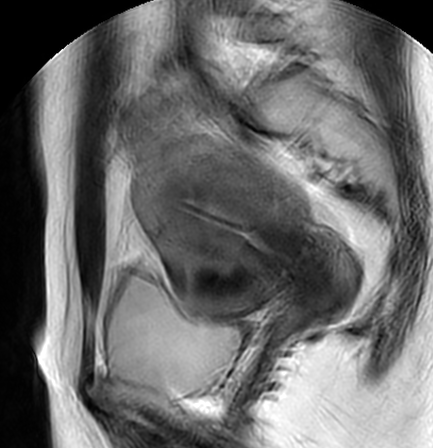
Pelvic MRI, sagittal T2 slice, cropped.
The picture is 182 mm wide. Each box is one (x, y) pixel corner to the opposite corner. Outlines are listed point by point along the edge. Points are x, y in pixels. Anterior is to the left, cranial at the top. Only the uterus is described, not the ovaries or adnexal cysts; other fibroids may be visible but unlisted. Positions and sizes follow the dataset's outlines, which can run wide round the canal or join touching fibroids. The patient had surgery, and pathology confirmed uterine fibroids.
Findings: The slice passes through the body of the uterus and its endometrium. A fibroid in the anterior body just above the isthmus measures 26 x 15 mm. This slice cuts it off-center. It is hypointense to the myometrium on T2. Endometrial thickness is about 3 mm here.
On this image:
- Uterus with any fibroids: outline 207,135 265,158 304,190 311,217 335,233 358,263 358,290 349,311 304,322 280,316 272,304 225,319 193,318 185,311 136,216 131,183 137,162 154,146
- Endometrial canal: outline 183,199 207,203 255,228 262,241 274,251 286,255 289,262 277,253 268,253 259,250 239,232 181,211 178,207 178,201
- Fibroid: outline 240,265 250,269 252,277 239,292 223,296 207,296 195,291 197,272 200,269 209,268 223,275 229,273 235,266
Impression: Uterine fibroid, 26 x 15 mm in this plane.